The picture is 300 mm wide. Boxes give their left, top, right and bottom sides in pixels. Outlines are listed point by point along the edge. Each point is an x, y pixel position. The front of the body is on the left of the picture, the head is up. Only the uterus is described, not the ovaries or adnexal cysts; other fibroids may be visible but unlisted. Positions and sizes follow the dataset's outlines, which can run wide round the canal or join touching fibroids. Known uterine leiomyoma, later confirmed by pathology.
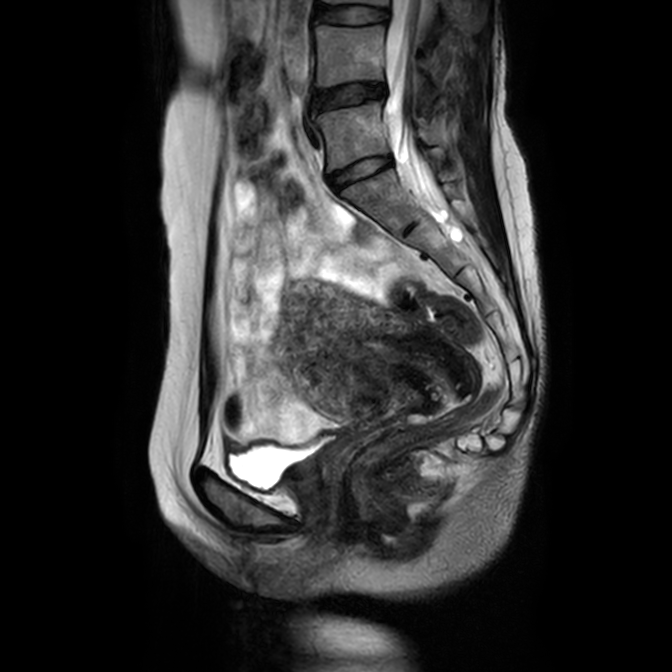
MRI of the female pelvis, sagittal T2 slice, whole slice.
Findings: Level: along the endocervical canal and up the endometrial canal. Anteverted uterus. The uterus is 96 x 61 mm on this image, myomas included. There is a 39 x 26 mm intramural myoma in the anterior uterine body. It is heterogeneous on T2, with areas of lower and higher signal. At least two nabothian cysts are seen, the largest 4 mm.
Impression: Intramural uterine myoma, 39 x 26 mm in this plane.